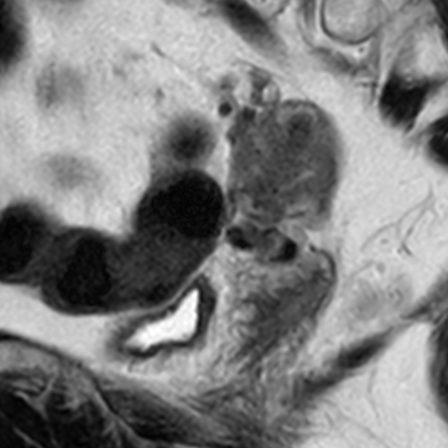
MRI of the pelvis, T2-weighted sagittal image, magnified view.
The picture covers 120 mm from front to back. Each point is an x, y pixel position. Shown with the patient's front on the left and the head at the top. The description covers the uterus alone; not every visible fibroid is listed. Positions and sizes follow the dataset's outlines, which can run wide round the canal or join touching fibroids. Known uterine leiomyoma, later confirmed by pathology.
The slice passes through the lateral part of the uterus.
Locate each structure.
The myometrium is seen at (286, 167).